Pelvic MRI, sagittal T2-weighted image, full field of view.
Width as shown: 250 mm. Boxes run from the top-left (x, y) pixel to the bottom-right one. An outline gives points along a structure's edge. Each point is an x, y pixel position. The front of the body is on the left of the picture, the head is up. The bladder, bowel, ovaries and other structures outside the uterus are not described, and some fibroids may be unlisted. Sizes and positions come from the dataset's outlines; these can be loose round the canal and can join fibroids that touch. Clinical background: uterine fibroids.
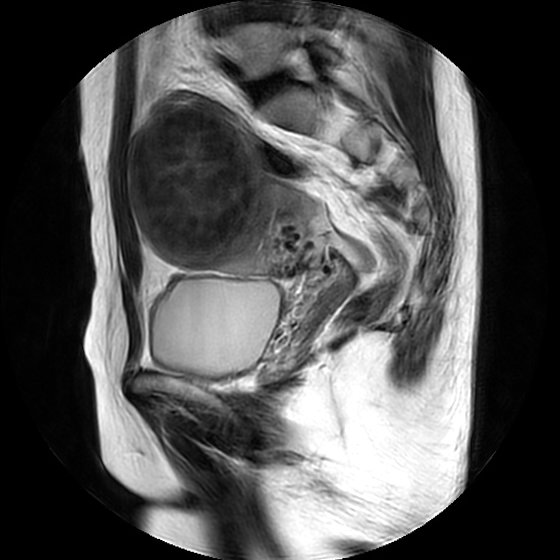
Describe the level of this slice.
This image runs through the lateral part of the uterus, away from the endometrium.
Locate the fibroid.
Box (135, 111) to (252, 255).
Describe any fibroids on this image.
There is a 66 x 53 mm intramural/subserosal fibroid. It bulges the serosal contour. On T2 it is hypointense relative to the myometrium.